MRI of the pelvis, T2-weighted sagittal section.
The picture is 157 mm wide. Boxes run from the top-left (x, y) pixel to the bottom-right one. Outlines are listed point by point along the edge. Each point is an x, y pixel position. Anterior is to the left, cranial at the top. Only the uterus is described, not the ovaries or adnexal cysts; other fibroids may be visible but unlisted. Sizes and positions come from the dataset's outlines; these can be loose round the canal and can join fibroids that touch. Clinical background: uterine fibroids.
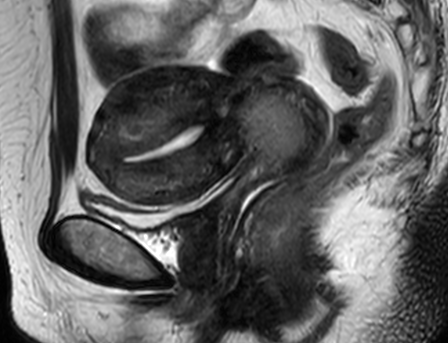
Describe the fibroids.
Two myomas are recorded on this image. Myoma 1 at (271, 125): 2.6 x 2.2 cm, intermediate T2 signal. Myoma 2 at (134, 129): 6 x 5 mm. This slice cuts myoma 1 off-center.
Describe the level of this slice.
The plane lies through the uterine canal.
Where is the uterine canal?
Outline 194,126 202,126 202,130 198,137 187,145 144,159 125,159 125,157 132,158 152,151.